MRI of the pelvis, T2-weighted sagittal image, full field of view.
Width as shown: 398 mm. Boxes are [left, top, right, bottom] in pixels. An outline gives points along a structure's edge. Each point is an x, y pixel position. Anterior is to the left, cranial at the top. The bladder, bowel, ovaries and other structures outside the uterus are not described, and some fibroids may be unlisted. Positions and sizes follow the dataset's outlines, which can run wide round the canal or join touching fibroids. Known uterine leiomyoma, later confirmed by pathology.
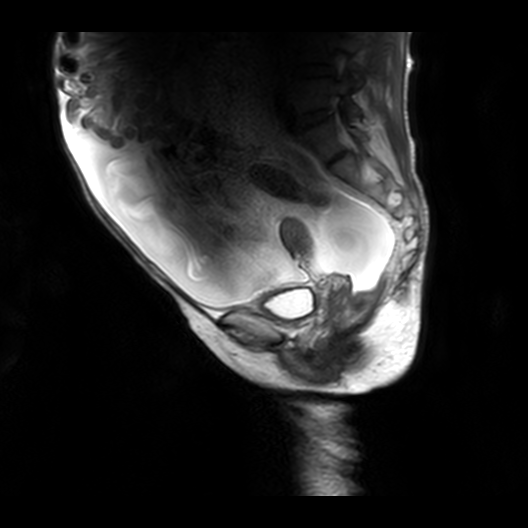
The slice passes through the lateral part of the uterus.
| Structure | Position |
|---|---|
| whole uterus | box [279, 215, 312, 260] |